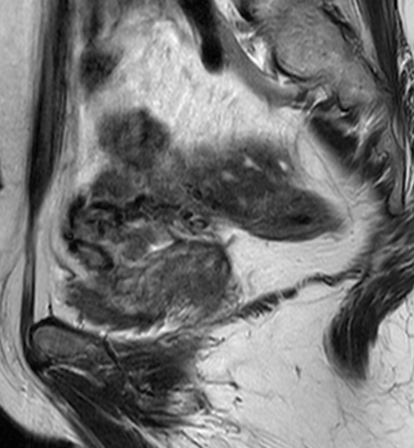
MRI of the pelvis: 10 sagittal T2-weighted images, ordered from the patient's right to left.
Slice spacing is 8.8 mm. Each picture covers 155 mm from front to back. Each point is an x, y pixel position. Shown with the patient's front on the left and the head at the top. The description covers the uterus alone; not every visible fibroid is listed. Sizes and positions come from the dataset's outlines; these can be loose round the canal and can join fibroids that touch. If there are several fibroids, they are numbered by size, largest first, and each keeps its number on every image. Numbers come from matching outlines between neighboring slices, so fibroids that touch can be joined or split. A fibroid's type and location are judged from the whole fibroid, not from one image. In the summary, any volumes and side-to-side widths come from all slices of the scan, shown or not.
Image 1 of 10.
This image runs through the right lateral part of the uterus, away from the endometrium. At least one fibroid is seen. Fibroid 1 at (256, 167): 31 x 27 mm.
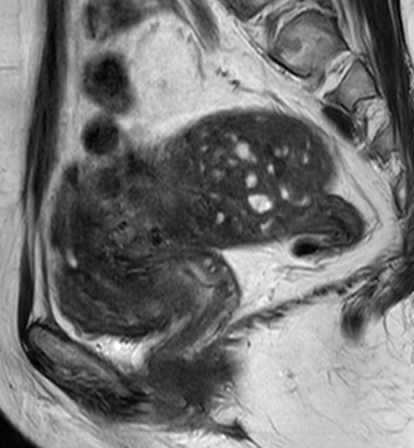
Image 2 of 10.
This image runs through the edge of the endometrial canal. At least one fibroid is seen. Fibroid 1 at (261, 171): 55 x 49 mm, subserosal.
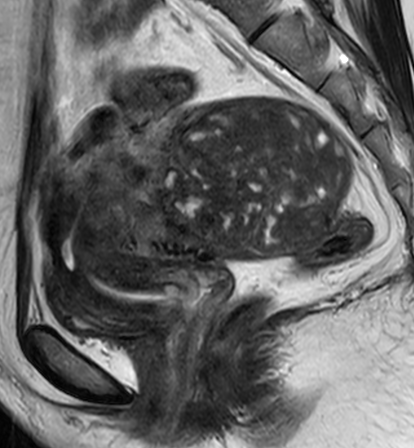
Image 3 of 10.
The slice passes through the endometrial and endocervical canals. One fibroid is recorded on this image. Fibroid 1 at (270, 176): 71 x 60 mm, subserosal.
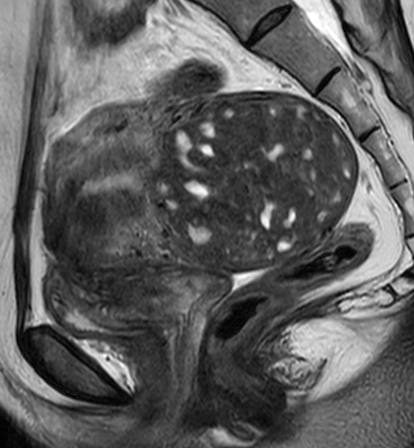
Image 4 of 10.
This image runs through the body of the uterus and its endometrium. At least one fibroid is seen. Fibroid 1 at (256, 179): 77 x 72 mm, subserosal.
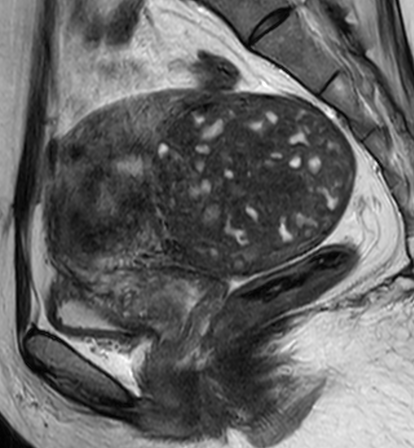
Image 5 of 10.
The slice passes through the body of the uterus and its endometrium. Two fibroids are recorded on this image. Fibroid 1 at (246, 181): 78 x 70 mm, subserosal. Fibroid 4 at (76, 151): 7 x 6 mm, intramural, in the anterior uterine body. Fibroid 1 is mostly exophytic.
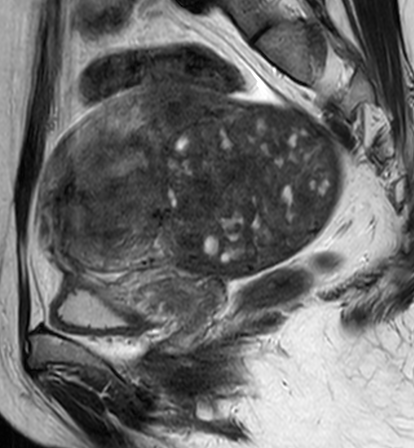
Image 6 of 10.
The slice passes through the body of the uterus and its endometrium. One fibroid is recorded on this image. Fibroid 1 at (244, 193): 71 x 64 mm, subserosal.
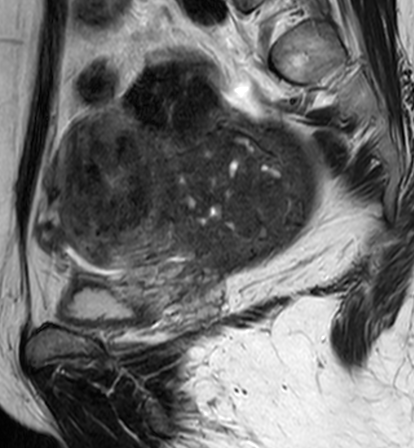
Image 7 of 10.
The plane lies through the left lateral part of the uterus. At least three fibroids are seen. Fibroid 1 at (247, 197): 64 x 51 mm, subserosal. Fibroid 2 at (110, 173): 44 x 35 mm, in the left lateral body. Fibroid 3 at (172, 100): 36 x 28 mm, at the fundus, T2 hypointense to the myometrium. Fibroid 1 is mostly exophytic.
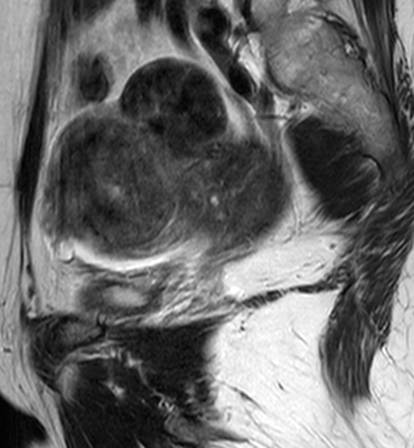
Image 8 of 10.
Level: through the left lateral part of the uterus. Three fibroids are recorded on this image. Fibroid 1 at (242, 195): 40 x 37 mm. Fibroid 2 at (113, 193): 52 x 44 mm, in the left lateral uterine body. Fibroid 3 at (179, 101): 41 x 32 mm, at the fundus, T2 hypointense to the myometrium.
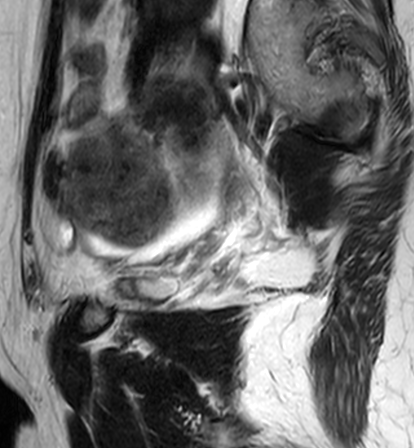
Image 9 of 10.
Level: through the left lateral part of the uterus. At least two fibroids are seen. Fibroid 2 at (126, 193): 42 x 32 mm, in the left lateral body. Fibroid 3 at (180, 106): 28 x 24 mm, in the fundus, T2 hypointense to the myometrium.
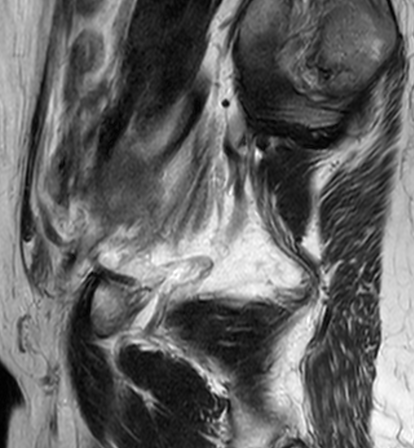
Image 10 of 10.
The slice passes through the left lateral part of the uterus.
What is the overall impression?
Uterine size with any fibroids: about 123 x 86 x 84 mm, 440 mL. At least five fibroids are recorded. Fibroid 1, the largest (image 5): 78 x 70 x 70 mm, subserosal. Fibroid 2 (image 8): 52 x 44 x 26 mm, in the left lateral uterine body. Fibroid 3 (image 8): 41 x 32 x 26 mm, in the fundus, T2 hypointense to the myometrium. The fibroids together take up about 228 mL.